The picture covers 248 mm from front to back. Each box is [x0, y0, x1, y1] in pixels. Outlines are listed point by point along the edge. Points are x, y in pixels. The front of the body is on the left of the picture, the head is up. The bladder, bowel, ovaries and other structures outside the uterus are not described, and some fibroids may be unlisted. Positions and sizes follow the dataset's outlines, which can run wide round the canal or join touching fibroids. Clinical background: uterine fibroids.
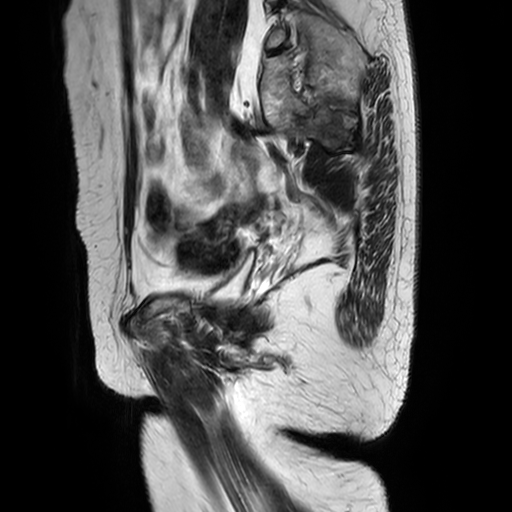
MRI of the pelvis, sagittal T2 slice, full field of view.
This image runs through the lateral part of the uterus.
Uterus: outline 211,231 226,231 238,236 241,252 235,264 220,274 200,276 186,272 177,263 175,247 178,242 183,236.